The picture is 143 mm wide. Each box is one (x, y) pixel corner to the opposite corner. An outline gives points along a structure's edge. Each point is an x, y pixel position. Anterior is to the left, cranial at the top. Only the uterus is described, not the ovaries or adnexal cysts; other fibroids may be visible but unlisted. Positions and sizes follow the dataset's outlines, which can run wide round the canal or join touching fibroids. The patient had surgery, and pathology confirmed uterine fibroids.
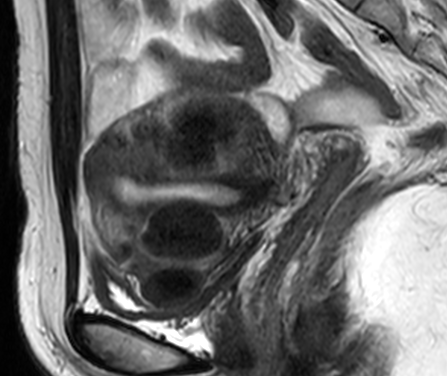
MRI of the pelvis, sagittal T2-weighted image, cropped.
This image runs through the body of the uterus and its endometrium. At least four fibroids are seen. Fibroid 1: 2.7 x 2.2 cm, in the posterior body just above the isthmus, T2 hypointense to the myometrium. Fibroid 2: 2.6 x 1.8 cm, in the anterior body, T2 hypointense to the myometrium. Fibroid 3: 2.1 x 1.3 cm, in the anterior body, T2 hypointense to the myometrium. Fibroid 4: 8 x 6 mm, intramural/subserosal, in the anterior body.
The whole uterus lies at outline 182,90 231,94 249,106 282,155 290,196 202,275 190,298 155,304 141,293 144,281 126,272 94,231 84,155 125,113.
The endometrial canal lies at outline 116,176 123,176 138,185 147,187 219,184 226,188 240,190 240,194 234,202 225,205 210,204 190,196 161,196 129,204 114,194 109,179.
Fibroid 1 lies at outline 190,102 208,102 226,108 238,117 238,125 214,141 213,164 178,169 167,161 164,146 175,109.
Fibroid 2: outline 169,205 201,205 210,211 220,223 217,249 194,257 164,257 150,251 141,235 149,217.
Fibroid 3 is seen at outline 173,269 202,272 202,282 190,298 176,304 155,304 141,293 141,284 149,275.
Fibroid 4: box (114, 241) to (131, 261).